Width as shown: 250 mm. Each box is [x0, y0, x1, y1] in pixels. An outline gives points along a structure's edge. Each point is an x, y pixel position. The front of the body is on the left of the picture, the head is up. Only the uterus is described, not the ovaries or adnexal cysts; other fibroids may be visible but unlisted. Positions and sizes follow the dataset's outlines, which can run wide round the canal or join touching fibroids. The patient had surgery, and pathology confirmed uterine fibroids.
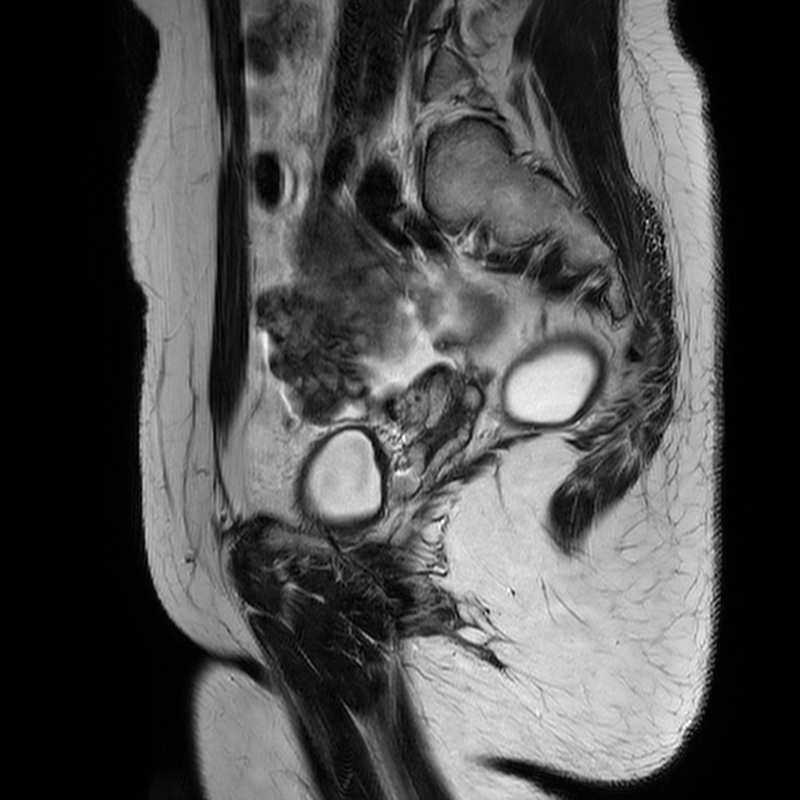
MRI of the uterus, T2-weighted sagittal image, full field of view.
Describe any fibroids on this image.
There is a 13 x 12 mm intramural/subserosal fibroid at (322, 406). It bulges the serosal contour. It is larger on neighboring slices.
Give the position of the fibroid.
Box [302, 384, 340, 422].
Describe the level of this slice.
The plane lies through the lateral part of the uterus, away from the endometrium.